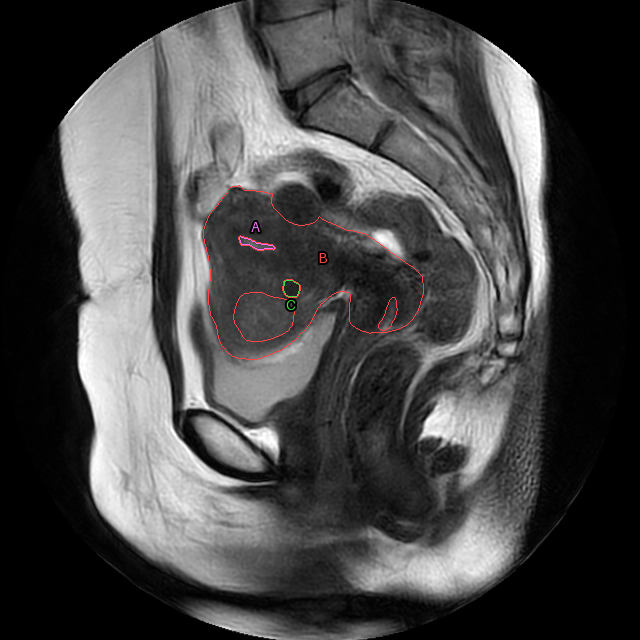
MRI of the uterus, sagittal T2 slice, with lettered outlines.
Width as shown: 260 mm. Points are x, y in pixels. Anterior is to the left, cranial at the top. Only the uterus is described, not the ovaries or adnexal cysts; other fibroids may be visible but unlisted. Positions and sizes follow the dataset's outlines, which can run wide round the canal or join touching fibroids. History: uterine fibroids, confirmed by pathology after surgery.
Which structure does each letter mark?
A: endometrial canal
B: myometrium and cervical stroma
C: myoma 3
Level: through the endocervical canal and the edge of the endometrial canal. At least three myomas are seen. Myoma 1 at (259, 317): 25 x 21 mm, in the anterior uterine body. Myoma 2 at (297, 203): 21 x 16 mm, intramural/subserosal, in the posterior body. Myoma 3 at (291, 289): 8 x 7 mm, intramural, in the anterior body. Myoma 1 is larger on neighboring slices.